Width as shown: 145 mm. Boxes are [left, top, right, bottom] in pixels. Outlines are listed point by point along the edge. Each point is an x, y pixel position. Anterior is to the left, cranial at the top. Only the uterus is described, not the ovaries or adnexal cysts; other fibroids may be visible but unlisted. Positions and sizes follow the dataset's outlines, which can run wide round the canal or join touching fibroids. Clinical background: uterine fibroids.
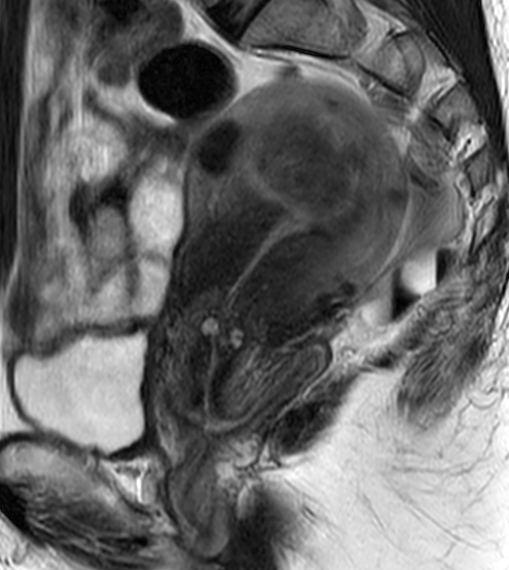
MRI of the pelvis, T2-weighted sagittal image.
The slice passes along the endocervical canal and up the endometrial canal. The uterus is 104 x 64 mm on this image, fibroids included. Four fibroids are recorded on this image. Fibroid 1: 36 x 32 mm, submucosal, T2 isointense to the myometrium. Fibroid 2: 18 x 11 mm, intramural/subserosal, T2 hypointense to the myometrium. Fibroid 3: 4 x 4 mm, intramural. Fibroid 4: 4 x 4 mm, intramural. Fibroid 1 borders the endometrium but lies partly within the myometrium. At least two nabothian cysts are seen, the largest 6 mm.
The uterus with any fibroids lies at outline 290,80 337,90 380,121 400,161 405,217 368,288 286,346 292,359 246,415 195,424 168,400 158,357 184,238 188,168 197,140 230,107.
The endometrial canal occupies outline 244,155 268,187 310,214 327,213 338,208 359,177 357,193 344,210 283,235 256,260 229,303 231,316 228,317 222,307 226,296 287,212 281,203 266,200 245,180 242,176.
The endocervical canal occupies outline 211,338 216,352 216,359 215,367 212,372 211,387 208,397 208,402 206,404 208,405 209,408 209,418 208,418 206,417 204,408 205,372 210,360 210,339.
Fibroid 1: outline 288,95 311,95 358,129 360,176 331,211 306,212 277,194 244,154 252,121.
Fibroid 2 occupies outline 228,119 242,124 241,133 233,147 231,161 224,173 216,177 207,174 201,166 199,146 207,134.
Fibroid 3 lies at box [341, 283, 354, 297].
Fibroid 4: box [387, 190, 399, 203].
Nabothian cyst 1: box [202, 317, 218, 337].
Nabothian cyst 2 is seen at box [229, 330, 242, 349].